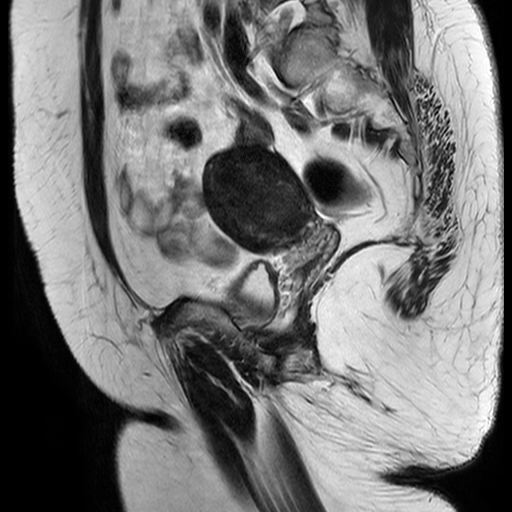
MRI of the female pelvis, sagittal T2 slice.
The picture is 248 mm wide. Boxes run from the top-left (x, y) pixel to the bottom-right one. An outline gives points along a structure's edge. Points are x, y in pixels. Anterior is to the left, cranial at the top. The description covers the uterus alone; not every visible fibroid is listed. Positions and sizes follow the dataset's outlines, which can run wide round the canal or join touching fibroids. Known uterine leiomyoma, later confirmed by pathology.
Level: through the lateral part of the uterus. There is a 2.5 x 1.9 cm intramural myoma.
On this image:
- Uterus with any fibroids: outline 241,144 279,153 313,206 310,229 282,251 261,254 242,247 211,217 203,192 205,163 214,152
- Myoma: outline 282,182 296,188 302,197 306,210 306,222 303,227 296,231 288,232 284,230 275,224 266,212 267,201 272,189 275,185